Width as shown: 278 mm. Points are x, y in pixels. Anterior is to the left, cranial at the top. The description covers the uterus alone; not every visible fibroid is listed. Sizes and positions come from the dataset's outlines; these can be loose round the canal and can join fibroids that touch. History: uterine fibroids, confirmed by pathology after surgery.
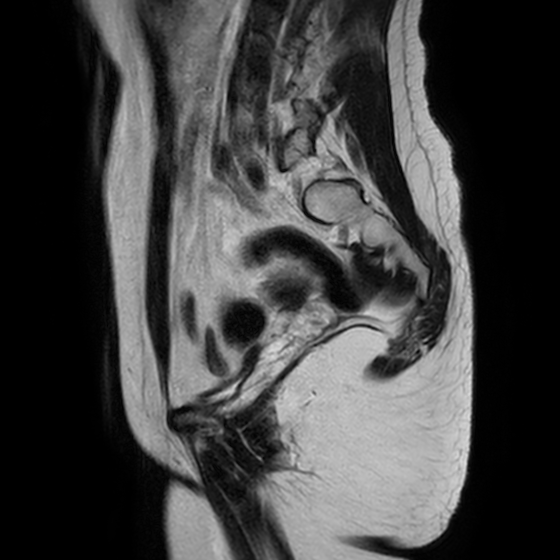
MRI of the pelvis, sagittal T2-weighted image.
Level: through fibroid tissue at the edge of the uterus. A fibroid at (288, 290) measures 19 x 12 mm. It is larger on neighboring slices. It is T2 hypointense to the myometrium.